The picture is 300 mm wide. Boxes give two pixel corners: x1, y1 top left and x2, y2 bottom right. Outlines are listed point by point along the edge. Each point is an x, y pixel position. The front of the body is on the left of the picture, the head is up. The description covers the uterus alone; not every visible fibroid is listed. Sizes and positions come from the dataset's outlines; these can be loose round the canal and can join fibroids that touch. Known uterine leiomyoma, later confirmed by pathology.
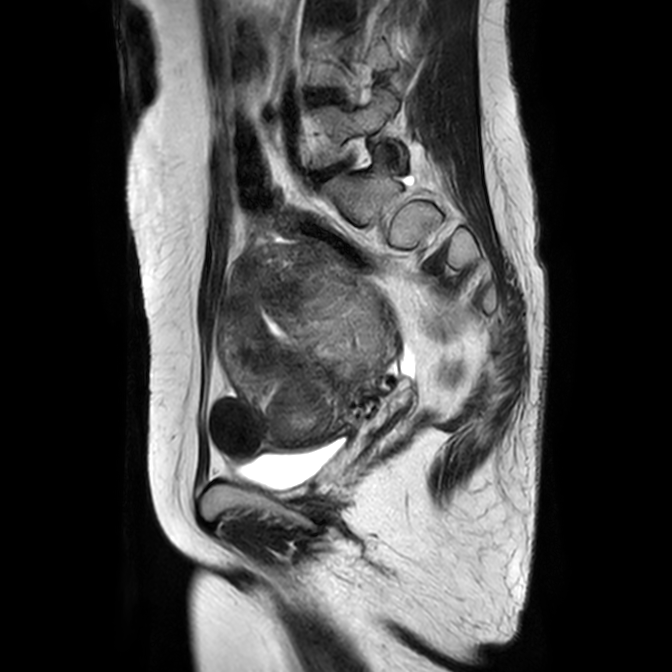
MRI of the pelvis, T2-weighted sagittal section, whole slice.
The slice passes through the body of the uterus and its endometrium. At least three leiomyomas are seen. Leiomyoma 1 at (348, 324): 5.9 x 4.5 cm, intramural/subserosal, intermediate T2 signal. Leiomyoma 2 at (301, 414): 3.2 x 3.1 cm, intramural, T2 isointense to the myometrium. Leiomyoma 3 at (237, 428): 3.0 x 2.5 cm, subserosal, T2 hypointense to the myometrium. The distance from leiomyoma 1 to the endometrium is 5 mm.